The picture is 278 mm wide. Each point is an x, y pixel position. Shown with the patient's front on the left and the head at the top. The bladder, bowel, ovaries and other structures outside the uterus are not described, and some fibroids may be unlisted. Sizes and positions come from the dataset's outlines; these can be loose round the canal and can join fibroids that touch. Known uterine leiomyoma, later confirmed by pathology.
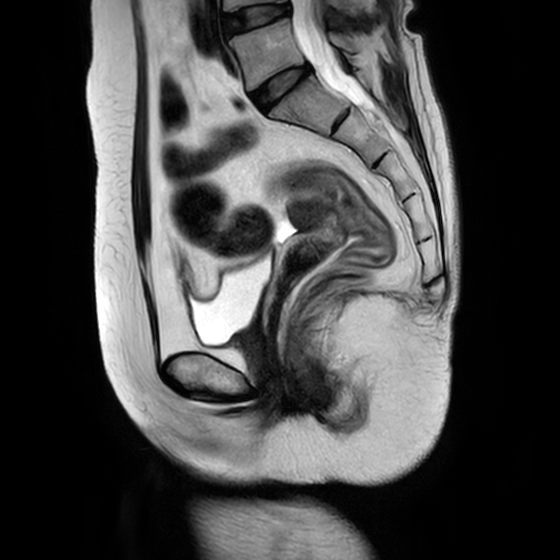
Pelvic MRI, T2-weighted sagittal section.
This image runs through the lateral part of the uterus, away from the endometrium.
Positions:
- Cervical stroma: (303, 256)